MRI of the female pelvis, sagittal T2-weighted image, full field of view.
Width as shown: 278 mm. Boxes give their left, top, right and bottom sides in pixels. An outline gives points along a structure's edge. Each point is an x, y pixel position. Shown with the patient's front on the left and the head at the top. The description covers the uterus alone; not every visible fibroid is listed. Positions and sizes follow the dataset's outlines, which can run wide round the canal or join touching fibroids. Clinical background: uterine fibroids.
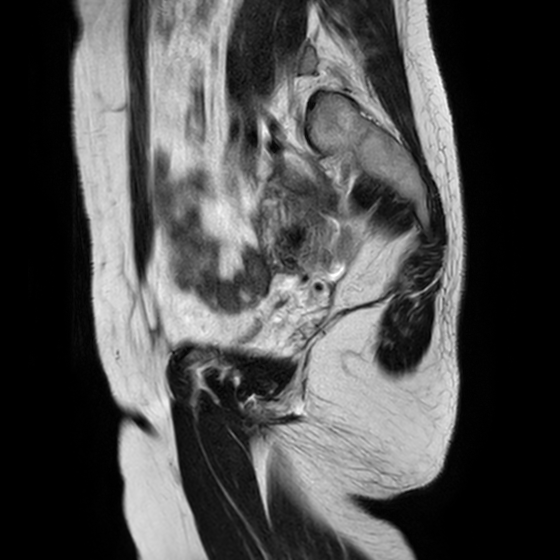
The plane lies through the lateral part of the uterus, away from the endometrium. Two fibroids are recorded on this image. Fibroid 1 at (294, 236): 15 x 14 mm, intramural, T2 hypointense to the myometrium. Fibroid 2 at (291, 262): 10 x 7 mm, intramural.